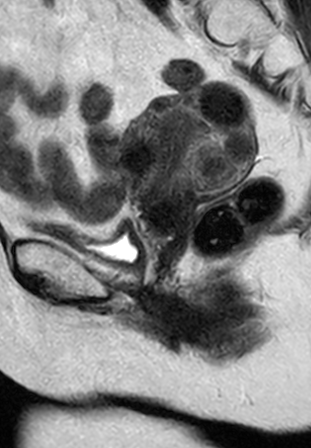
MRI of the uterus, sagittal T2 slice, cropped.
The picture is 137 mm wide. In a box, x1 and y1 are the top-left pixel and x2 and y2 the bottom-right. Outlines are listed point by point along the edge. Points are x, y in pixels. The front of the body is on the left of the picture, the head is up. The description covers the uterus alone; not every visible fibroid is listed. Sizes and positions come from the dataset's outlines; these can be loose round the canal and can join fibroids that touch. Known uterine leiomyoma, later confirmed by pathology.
Level: through the body of the uterus and its endometrium. Five fibroids are recorded on this image. Fibroid 1: 23 x 22 mm, intramural, in the posterior uterine body, heterogeneous T2 signal. Fibroid 2: 24 x 19 mm, intramural/subserosal, in the fundus, T2 hypointense to the myometrium. Fibroid 3: 17 x 12 mm, intramural, at the posterior fundus, T2 hypointense to the myometrium. Fibroid 4: 15 x 14 mm, intramural, low in the anterior body, near the isthmus, T2 hypointense to the myometrium. Fibroid 5: 10 x 9 mm, intramural/subserosal, in the anterior fundus.
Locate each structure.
The uterus with any fibroids is seen at box x1=117 y1=81 x2=258 y2=244.
The endometrium is seen at outline 181,118 183,120 180,123 176,134 176,137 174,140 172,156 169,160 167,170 165,172 170,154 172,151 172,145 175,137 176,128 179,124.
Fibroid 1 is seen at box x1=190 y1=141 x2=237 y2=191.
Fibroid 2 is seen at box x1=202 y1=84 x2=245 y2=128.
Fibroid 3 is seen at box x1=226 y1=131 x2=251 y2=167.
Fibroid 4 lies at box x1=120 y1=145 x2=149 y2=174.
Fibroid 5 is seen at box x1=151 y1=96 x2=169 y2=112.